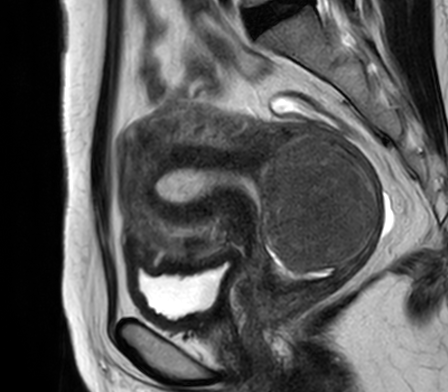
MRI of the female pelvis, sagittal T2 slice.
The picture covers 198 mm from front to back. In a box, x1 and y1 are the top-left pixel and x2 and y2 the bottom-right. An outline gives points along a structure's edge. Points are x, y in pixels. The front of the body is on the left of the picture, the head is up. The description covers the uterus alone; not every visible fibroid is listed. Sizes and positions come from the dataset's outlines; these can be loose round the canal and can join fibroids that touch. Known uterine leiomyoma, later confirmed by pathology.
The slice passes through the endometrial and endocervical canals. The uterus is anteverted. A 62 x 56 mm transmural (submucosal/subserosal) leiomyoma is seen in the posterior uterine body.
The whole uterus lies at box x1=114 y1=102 x2=383 y2=323.
Endometrial canal: box x1=156 y1=168 x2=260 y2=216.
The endometrial and endocervical canal occupies outline 262,235 265,243 273,252 274,256 278,259 278,261 288,272 314,271 326,268 333,268 334,269 333,272 326,278 312,278 307,280 291,279 277,268 273,262 273,259 270,256 263,243.
Leiomyoma: box x1=259 y1=134 x2=377 y2=271.